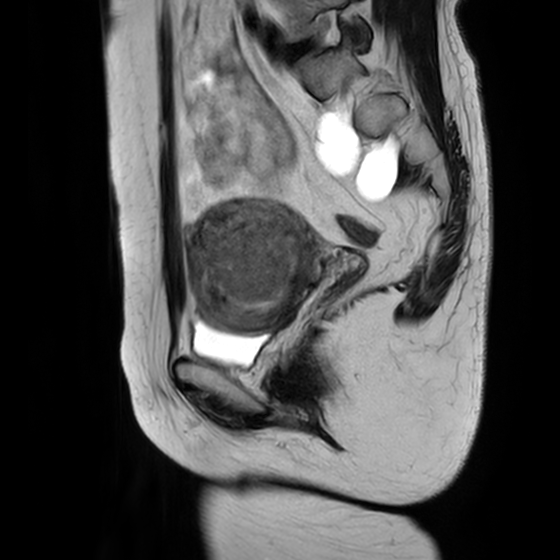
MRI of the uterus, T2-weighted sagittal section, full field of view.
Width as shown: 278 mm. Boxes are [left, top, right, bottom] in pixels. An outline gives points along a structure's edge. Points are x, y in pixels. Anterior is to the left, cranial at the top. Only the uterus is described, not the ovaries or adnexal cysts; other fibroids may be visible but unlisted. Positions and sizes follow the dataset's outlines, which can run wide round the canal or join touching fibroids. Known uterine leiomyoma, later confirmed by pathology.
The slice passes through the lateral part of the uterus, away from the endometrium. A fibroid measures 47 x 46 mm. It is T2 isointense to the myometrium.
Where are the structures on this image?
The whole uterus is seen at outline 252,199 282,205 310,225 319,245 320,281 307,301 277,321 238,327 207,313 191,290 186,236 209,210.
The fibroid is seen at outline 242,212 264,212 283,222 297,251 296,269 284,288 273,299 255,304 241,303 224,292 209,265 213,233.